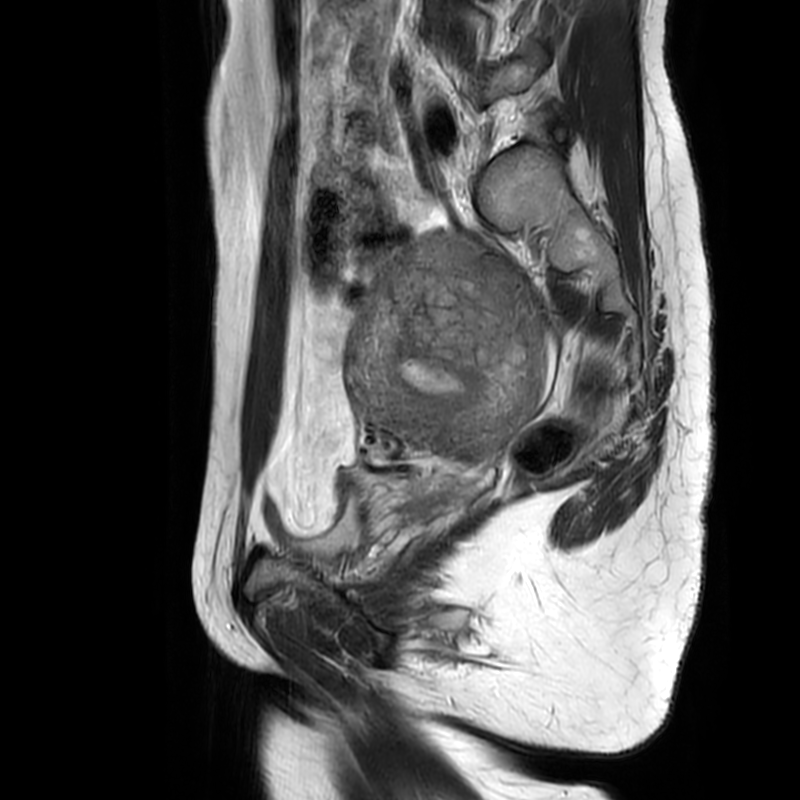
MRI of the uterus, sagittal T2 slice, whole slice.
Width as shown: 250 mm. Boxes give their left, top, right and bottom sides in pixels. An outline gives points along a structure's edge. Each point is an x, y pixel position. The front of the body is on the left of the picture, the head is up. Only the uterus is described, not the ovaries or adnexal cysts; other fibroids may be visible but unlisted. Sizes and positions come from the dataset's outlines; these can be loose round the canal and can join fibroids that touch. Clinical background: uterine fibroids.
The slice passes through the endometrial canal. A myoma measures 34 x 26 mm. It is larger on neighboring slices. It is about isointense to the myometrium on T2.